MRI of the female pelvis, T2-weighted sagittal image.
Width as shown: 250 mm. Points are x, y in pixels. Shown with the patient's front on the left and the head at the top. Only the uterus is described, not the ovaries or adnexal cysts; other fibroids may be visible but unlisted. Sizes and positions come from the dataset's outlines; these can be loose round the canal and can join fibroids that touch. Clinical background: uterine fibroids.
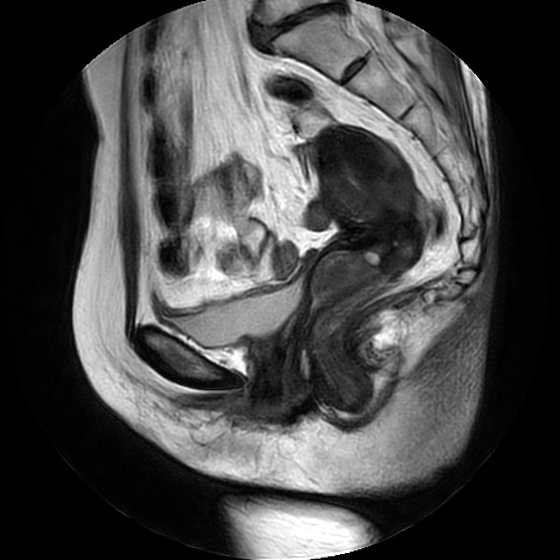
This image runs through the edge of the endometrial canal. A leiomyoma at (396, 175) measures 6 x 5 mm. This slice cuts it off-center. An 8 mm nabothian cyst is seen.